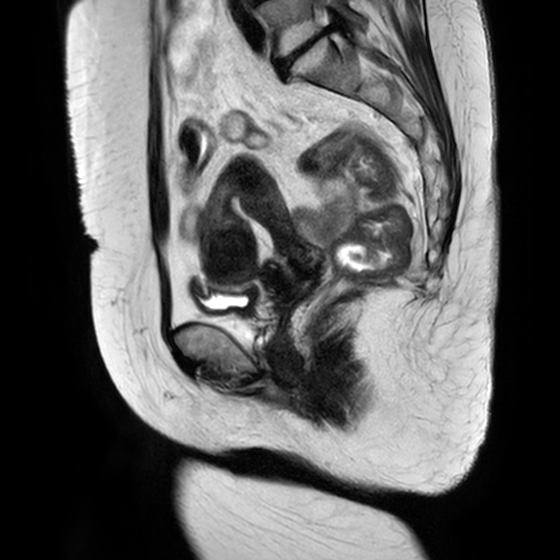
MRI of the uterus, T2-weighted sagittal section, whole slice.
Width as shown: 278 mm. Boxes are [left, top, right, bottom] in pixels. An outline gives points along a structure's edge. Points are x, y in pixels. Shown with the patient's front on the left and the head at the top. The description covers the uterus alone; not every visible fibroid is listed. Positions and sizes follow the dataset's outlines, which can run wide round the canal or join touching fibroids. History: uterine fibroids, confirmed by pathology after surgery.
Findings: The slice passes through the endometrial and endocervical canals. Anteverted uterus. Size of the uterus in this plane: 79 x 60 mm, fibroids included. This slice shows at least two fibroids. Fibroid 1: 30 x 27 mm, intramural/subserosal, low in the anterior body, near the isthmus. Fibroid 2: 17 x 17 mm, in the fundus. Both are hypointense to the myometrium on T2.
Structures:
- Whole uterus: outline 238,154 250,154 260,162 276,184 296,233 325,256 322,272 286,305 271,299 258,276 225,284 211,280 202,269 198,219 219,174
- Endometrial and endocervical canal: outline 236,196 241,210 269,232 274,246 286,258 288,265 294,272 296,280 305,282 301,288 298,289 294,285 280,262 276,259 267,258 261,264 258,264 258,248 254,231 250,223 231,208 232,199
- Fibroid 1: outline 219,227 235,227 246,234 251,242 253,258 251,270 237,280 224,280 212,276 203,262 204,235 209,230
- Fibroid 2: outline 239,158 251,159 257,166 258,181 252,189 240,189 227,180 227,172 230,165
Impression: Uterine fibroids; the largest on this image measures 30 x 27 mm.